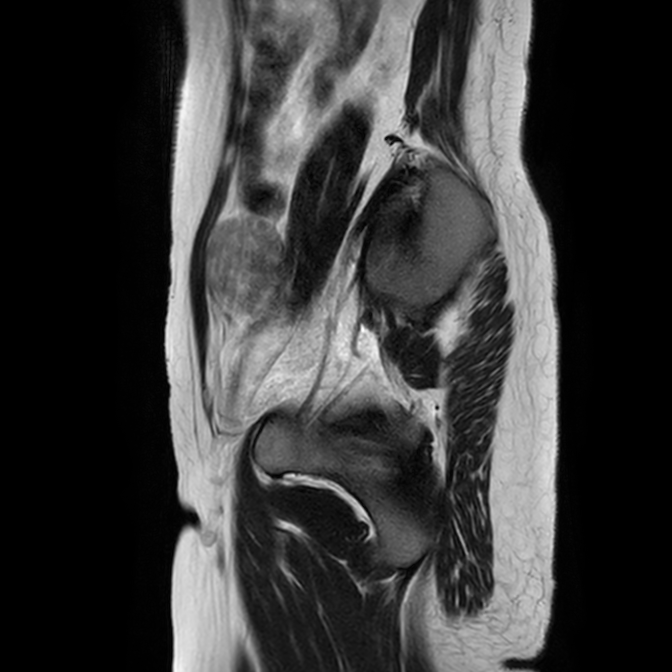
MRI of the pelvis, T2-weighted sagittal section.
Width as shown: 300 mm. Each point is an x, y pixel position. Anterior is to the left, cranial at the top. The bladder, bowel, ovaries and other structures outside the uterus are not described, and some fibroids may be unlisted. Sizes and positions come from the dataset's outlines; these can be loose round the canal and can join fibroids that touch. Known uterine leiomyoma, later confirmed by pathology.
This image runs through fibroid tissue at the edge of the uterus. There is a 4.3 x 3.4 cm leiomyoma.